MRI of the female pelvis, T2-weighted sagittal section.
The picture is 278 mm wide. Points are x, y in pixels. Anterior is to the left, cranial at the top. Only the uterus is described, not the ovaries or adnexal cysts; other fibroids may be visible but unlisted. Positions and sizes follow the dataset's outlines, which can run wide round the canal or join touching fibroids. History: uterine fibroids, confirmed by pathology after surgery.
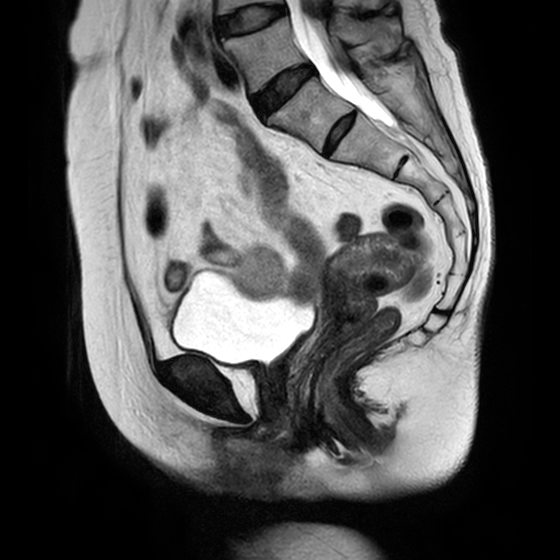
The plane lies through the myometrium beside the endometrial canal. An intramural fibroid measures 1.3 x 0.9 cm. It is hypointense to the myometrium on T2.
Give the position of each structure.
Cervical stroma: (344, 297).
The fibroid lies at (373, 283).